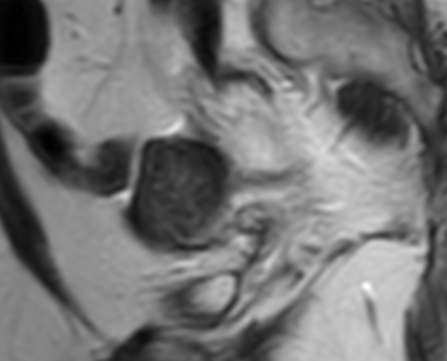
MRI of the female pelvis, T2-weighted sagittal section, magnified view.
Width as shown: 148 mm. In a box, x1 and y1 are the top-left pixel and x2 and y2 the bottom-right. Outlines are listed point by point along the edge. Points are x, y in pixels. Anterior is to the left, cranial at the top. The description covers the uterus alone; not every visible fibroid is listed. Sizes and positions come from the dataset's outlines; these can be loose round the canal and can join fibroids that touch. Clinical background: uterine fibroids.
The slice passes through the lateral part of the uterus.
The whole uterus is seen at outline 157,139 196,144 216,153 223,164 226,178 216,214 191,237 162,239 141,232 132,221 132,198 146,144.